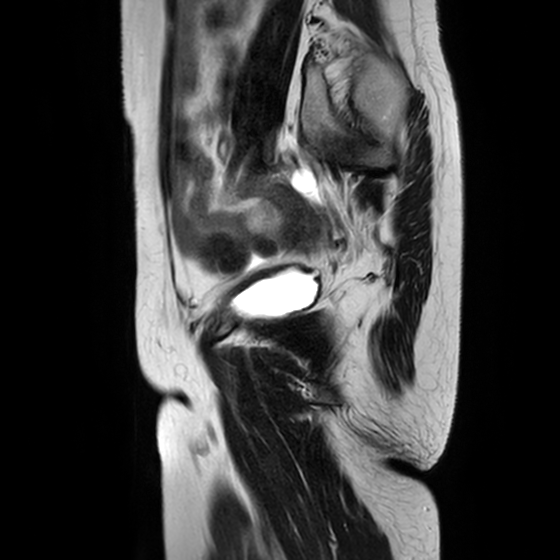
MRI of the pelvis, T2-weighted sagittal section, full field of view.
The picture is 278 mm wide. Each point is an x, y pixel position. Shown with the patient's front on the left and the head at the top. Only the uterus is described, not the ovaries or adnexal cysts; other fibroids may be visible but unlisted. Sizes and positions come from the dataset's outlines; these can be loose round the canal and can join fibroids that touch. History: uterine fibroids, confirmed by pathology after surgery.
This image runs through a fibroid, away from the endometrium. At least three myomas are seen. Myoma 1: 26 x 23 mm. Myoma 2: 25 x 22 mm, T2 hypointense to the myometrium. Myoma 3: 15 x 11 mm, T2 hypointense to the myometrium.
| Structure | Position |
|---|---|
| myoma 1 | (303, 229) |
| myoma 2 | (222, 253) |
| myoma 3 | (266, 248) |